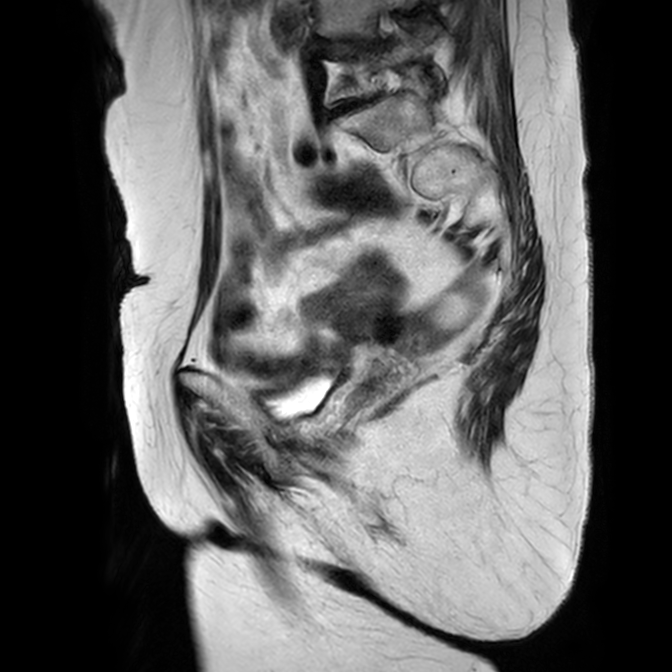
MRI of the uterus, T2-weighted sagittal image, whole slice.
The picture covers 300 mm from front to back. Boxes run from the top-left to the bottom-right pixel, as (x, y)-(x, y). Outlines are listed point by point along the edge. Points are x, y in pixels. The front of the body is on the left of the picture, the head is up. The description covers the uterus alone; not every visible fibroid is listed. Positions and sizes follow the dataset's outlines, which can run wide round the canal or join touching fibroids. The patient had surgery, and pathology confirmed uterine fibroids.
This image runs through fibroid tissue at the edge of the uterus. There is a 1.7 x 1.6 cm leiomyoma. On T2 it is hypointense relative to the myometrium.
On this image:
- Leiomyoma: outline (380, 313) (391, 313) (402, 323) (402, 337) (387, 347) (375, 344) (370, 338) (371, 319)